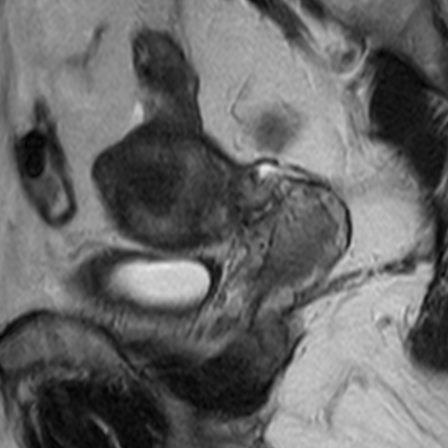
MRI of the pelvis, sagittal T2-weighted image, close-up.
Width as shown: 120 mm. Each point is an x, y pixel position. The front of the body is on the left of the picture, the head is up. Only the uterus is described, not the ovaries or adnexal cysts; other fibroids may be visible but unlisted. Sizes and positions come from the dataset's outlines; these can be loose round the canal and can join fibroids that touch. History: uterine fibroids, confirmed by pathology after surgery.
The slice passes through the lateral part of the uterus, away from the endometrium. There is an 8 x 7 mm intramural/subserosal fibroid at (105, 167). It bulges the serosal contour.